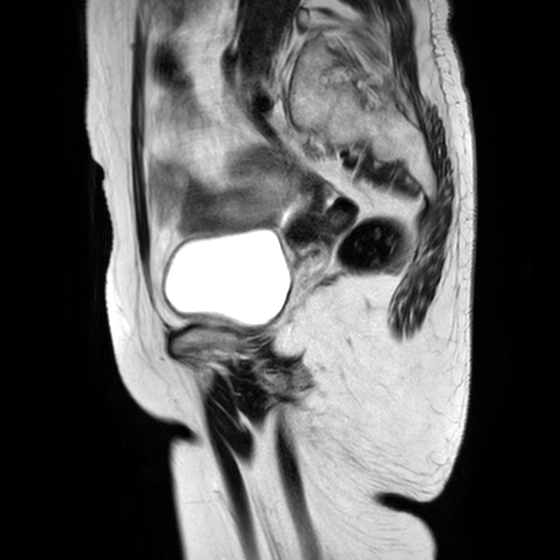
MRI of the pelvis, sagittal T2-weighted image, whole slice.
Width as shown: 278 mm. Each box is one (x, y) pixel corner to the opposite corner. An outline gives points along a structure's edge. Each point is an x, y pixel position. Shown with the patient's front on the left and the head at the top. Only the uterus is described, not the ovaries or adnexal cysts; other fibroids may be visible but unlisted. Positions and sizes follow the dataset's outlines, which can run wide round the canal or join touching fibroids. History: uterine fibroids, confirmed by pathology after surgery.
Level: through fibroid tissue at the edge of the uterus. A 2.1 x 1.5 cm myoma is seen. It is T2 hypointense to the myometrium.
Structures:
- Myoma: box (285, 215) to (324, 241)